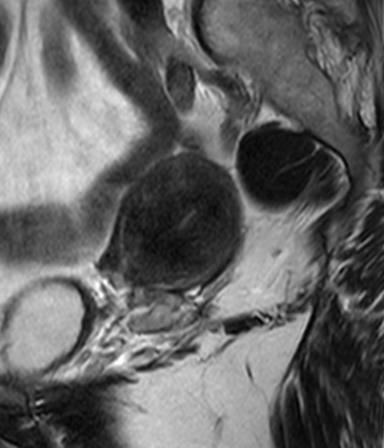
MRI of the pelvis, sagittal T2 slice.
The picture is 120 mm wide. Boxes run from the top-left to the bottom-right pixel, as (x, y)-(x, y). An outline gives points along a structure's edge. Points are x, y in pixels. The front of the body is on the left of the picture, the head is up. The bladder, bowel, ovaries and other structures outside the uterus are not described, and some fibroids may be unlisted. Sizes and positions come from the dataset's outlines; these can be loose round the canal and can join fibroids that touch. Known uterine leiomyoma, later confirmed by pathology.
This image runs through the myometrium, at the margin of the endometrial canal.
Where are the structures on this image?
The uterus with any fibroids is seen at outline (183, 154) (216, 162) (238, 191) (241, 225) (230, 256) (211, 275) (176, 290) (134, 284) (101, 269) (98, 259) (126, 196).
The endometrial canal is seen at outline (191, 211) (194, 211) (188, 221) (180, 227) (182, 221).